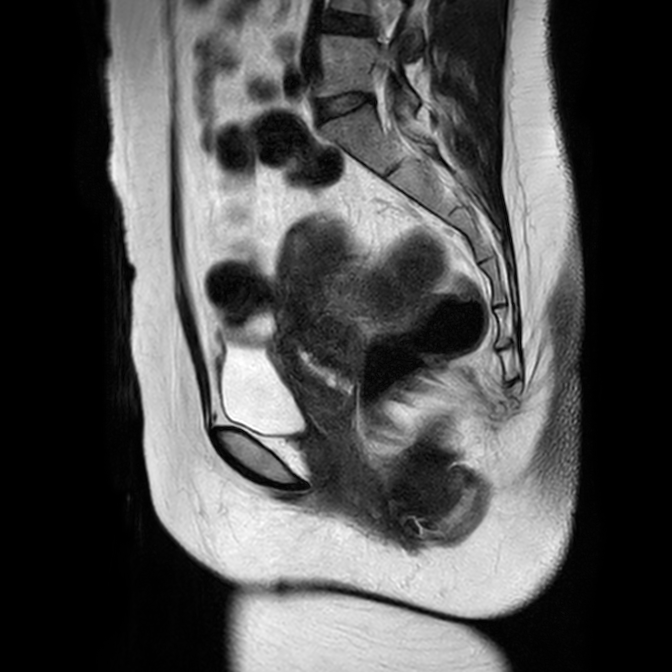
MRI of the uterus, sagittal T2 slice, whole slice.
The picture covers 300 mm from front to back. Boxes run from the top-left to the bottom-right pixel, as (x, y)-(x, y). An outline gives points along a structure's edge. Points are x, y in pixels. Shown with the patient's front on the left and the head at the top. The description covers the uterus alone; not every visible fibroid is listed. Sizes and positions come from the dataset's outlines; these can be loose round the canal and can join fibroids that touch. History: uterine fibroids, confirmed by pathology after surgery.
Findings: This image runs through the endocervical canal, with the endometrium out of plane. There is a 43 x 28 mm myoma. It is larger on neighboring slices. It has heterogeneous T2 signal. There are nabothian cysts, up to 6 mm.
Impression: Uterine myoma, 43 x 28 mm in this plane.